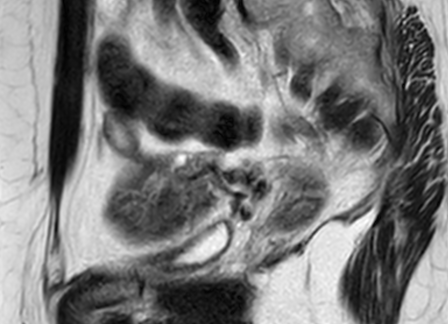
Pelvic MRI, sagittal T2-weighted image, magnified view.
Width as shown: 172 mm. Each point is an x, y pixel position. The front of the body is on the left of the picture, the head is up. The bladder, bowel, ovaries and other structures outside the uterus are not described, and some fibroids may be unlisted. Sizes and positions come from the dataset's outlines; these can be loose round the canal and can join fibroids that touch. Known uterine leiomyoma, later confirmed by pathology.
This image runs through the lateral part of the uterus.
On this image:
- Myometrium: (167, 196)